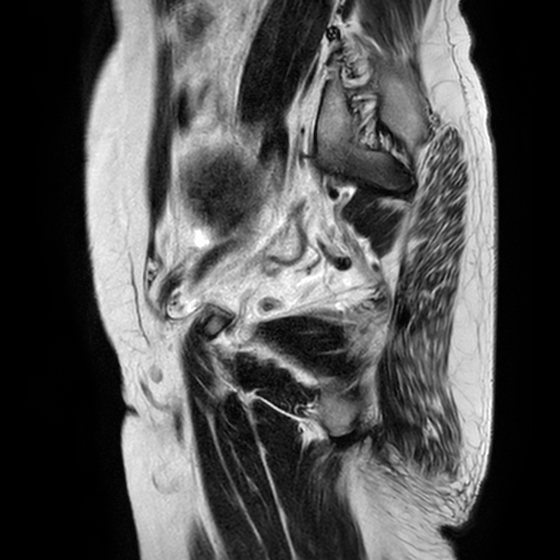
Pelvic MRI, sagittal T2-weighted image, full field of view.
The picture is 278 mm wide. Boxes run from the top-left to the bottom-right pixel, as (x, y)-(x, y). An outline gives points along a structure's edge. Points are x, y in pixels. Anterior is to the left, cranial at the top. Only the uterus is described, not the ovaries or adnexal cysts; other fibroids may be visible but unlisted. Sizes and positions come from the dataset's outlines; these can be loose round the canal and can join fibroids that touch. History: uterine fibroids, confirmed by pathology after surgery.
The slice passes through the lateral part of the uterus. There is a 3.3 x 2.9 cm leiomyoma. On T2 it is hypointense relative to the myometrium.
The uterus with any fibroids occupies outline (220, 148) (245, 154) (264, 178) (264, 211) (249, 231) (213, 234) (185, 205) (183, 160) (189, 154).
The leiomyoma occupies outline (219, 161) (237, 161) (250, 172) (250, 197) (235, 216) (214, 215) (203, 199) (188, 194) (188, 190) (207, 169).